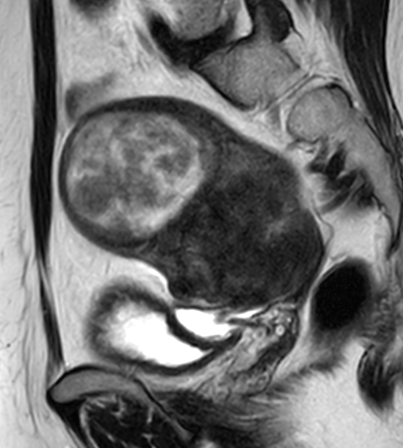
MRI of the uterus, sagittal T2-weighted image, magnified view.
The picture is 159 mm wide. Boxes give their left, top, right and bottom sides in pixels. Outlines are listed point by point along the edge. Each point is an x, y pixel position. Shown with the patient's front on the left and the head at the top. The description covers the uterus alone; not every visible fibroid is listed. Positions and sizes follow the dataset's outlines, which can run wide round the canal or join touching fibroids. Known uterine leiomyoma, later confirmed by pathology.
Level: through the lateral part of the uterus, away from the endometrium. Three fibroids are recorded on this image. Fibroid 1: 62 x 53 mm, intramural/subserosal, heterogeneous T2 signal. Fibroid 2: 25 x 21 mm, T2 isointense to the myometrium. Fibroid 3: 13 x 10 mm, intramural/subserosal, T2 hypointense to the myometrium. Fibroid 1 bulges the serosal contour.
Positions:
- Uterus: outline (151, 97) (188, 100) (233, 134) (279, 154) (291, 168) (318, 240) (317, 256) (294, 290) (251, 308) (175, 296) (148, 260) (101, 247) (71, 222) (59, 184) (59, 159) (69, 134) (96, 107)
- Fibroid 1: outline (125, 111) (189, 117) (213, 136) (217, 162) (201, 199) (184, 218) (150, 237) (114, 241) (76, 213) (67, 189) (67, 158) (85, 122)
- Fibroid 2: outline (241, 172) (270, 174) (276, 178) (283, 194) (283, 212) (278, 220) (259, 223) (240, 216) (230, 201) (227, 188) (231, 179)
- Fibroid 3: outline (180, 274) (197, 280) (197, 294) (189, 298) (173, 295) (169, 289) (169, 279)